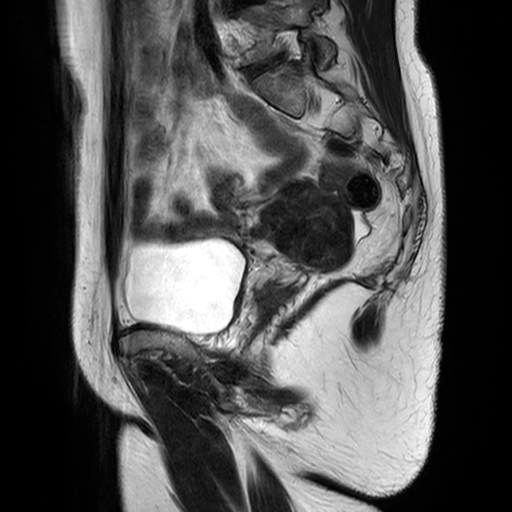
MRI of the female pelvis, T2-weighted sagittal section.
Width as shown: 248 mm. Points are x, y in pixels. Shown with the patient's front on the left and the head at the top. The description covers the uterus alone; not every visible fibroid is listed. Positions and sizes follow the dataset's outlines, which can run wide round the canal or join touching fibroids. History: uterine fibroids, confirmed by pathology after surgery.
Level: through a fibroid, away from the endometrium. A fibroid measures 52 x 40 mm. It is T2 hypointense to the myometrium.